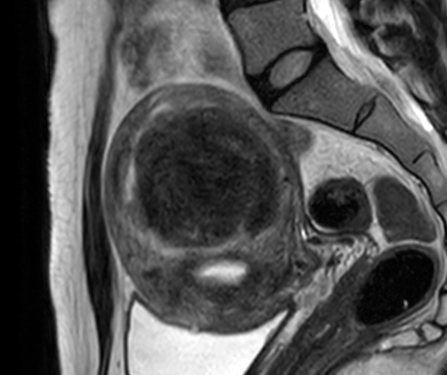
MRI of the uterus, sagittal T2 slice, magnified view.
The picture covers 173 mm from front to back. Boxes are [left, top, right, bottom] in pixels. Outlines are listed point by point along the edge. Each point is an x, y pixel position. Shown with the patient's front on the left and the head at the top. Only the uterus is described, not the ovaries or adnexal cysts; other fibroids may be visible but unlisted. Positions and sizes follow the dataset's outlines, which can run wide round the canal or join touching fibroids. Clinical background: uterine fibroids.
The slice passes through the endometrial canal. A 63 x 61 mm fibroid is seen in the posterior body and fundus. It is hypointense to the myometrium on T2.